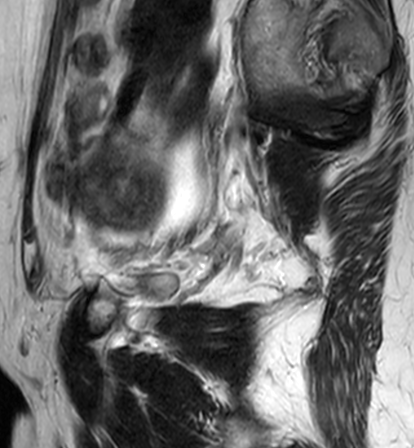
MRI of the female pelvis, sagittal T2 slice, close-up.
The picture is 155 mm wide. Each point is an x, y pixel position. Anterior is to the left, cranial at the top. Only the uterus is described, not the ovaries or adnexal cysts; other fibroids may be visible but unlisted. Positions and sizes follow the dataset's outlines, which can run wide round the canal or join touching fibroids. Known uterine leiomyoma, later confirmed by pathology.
The slice passes through the lateral part of the uterus. A 2.6 x 2.1 cm myoma is seen. It is T2 isointense to the myometrium.
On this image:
- Myometrium: (66, 168)
- Myoma: (119, 191)